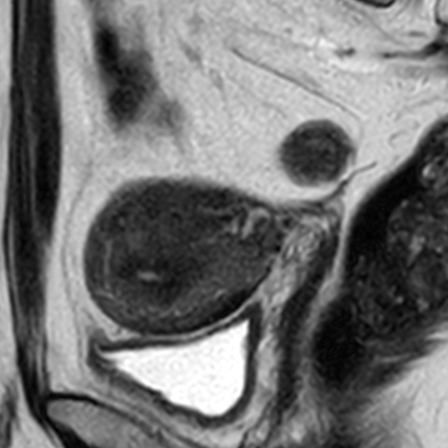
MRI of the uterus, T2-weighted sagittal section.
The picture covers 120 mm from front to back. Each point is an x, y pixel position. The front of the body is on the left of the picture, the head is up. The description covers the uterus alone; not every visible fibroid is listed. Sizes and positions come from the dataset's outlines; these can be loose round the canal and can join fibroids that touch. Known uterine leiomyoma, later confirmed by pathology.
This image runs through the myometrium, at the margin of the endometrial canal.
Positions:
- Myometrium: (212, 249)
- Endometrium: (147, 276)